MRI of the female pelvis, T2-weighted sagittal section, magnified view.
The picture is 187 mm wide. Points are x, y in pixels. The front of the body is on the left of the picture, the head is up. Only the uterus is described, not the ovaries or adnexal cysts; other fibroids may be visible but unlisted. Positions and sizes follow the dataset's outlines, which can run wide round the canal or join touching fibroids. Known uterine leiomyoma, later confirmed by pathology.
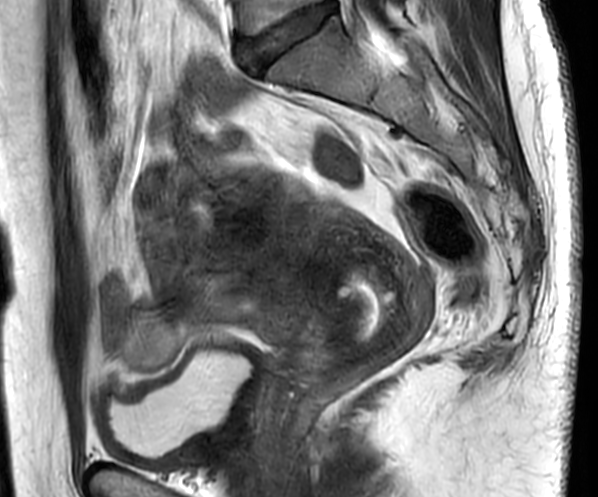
Level: through the endocervical canal and the edge of the endometrial canal. This slice shows at least four leiomyomas. Leiomyoma 1: 17 x 14 mm, intramural, in the posterior uterine body, T2 hypointense to the myometrium. Leiomyoma 2: 17 x 13 mm, intramural/subserosal, in the fundus, T2 isointense to the myometrium. Leiomyoma 3: 14 x 14 mm, in the anterior uterine body, T2 hypointense to the myometrium. Leiomyoma 4: 13 x 10 mm, intramural, low in the anterior body, near the isthmus. At least two nabothian cysts are seen, the largest 4 mm.
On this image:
- Myometrium: (312, 245)
- Endocervical canal: (363, 281)
- Endometrial canal: (198, 206)
- Leiomyoma 1: (245, 229)
- Leiomyoma 2: (153, 189)
- Leiomyoma 3: (176, 300)
- Leiomyoma 4: (281, 323)
- Nabothian cyst 1: (342, 291)
- Nabothian cyst 2: (390, 294)